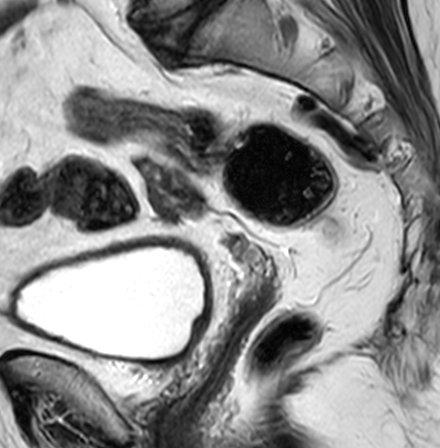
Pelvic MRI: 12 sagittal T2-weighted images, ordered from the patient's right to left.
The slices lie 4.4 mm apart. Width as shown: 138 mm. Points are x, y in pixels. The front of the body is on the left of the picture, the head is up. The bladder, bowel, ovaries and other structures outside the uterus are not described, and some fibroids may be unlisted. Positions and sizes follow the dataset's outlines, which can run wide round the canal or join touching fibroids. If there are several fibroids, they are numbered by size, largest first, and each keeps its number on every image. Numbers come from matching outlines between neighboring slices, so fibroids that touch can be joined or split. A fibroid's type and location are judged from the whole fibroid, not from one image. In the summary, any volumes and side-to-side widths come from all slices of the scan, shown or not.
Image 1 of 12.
The slice passes through the right lateral part of the uterus, away from the endometrium.
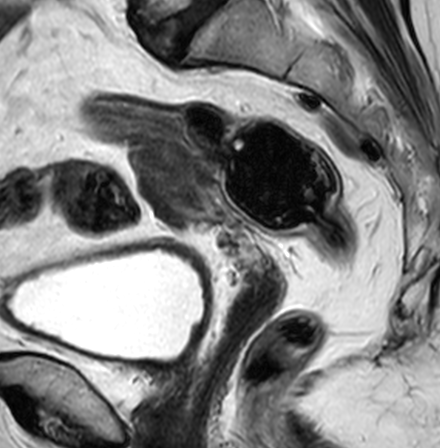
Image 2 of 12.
Level: through the right lateral part of the uterus, away from the endometrium.
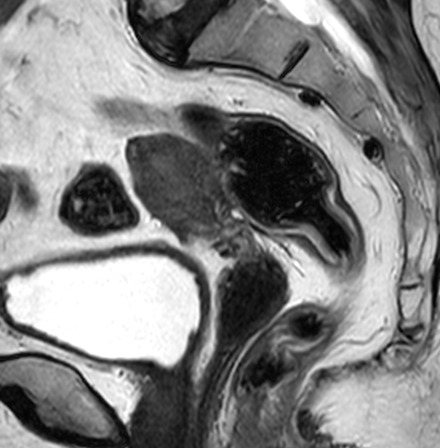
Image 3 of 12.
The plane lies through the right lateral part of the uterus, away from the endometrium.
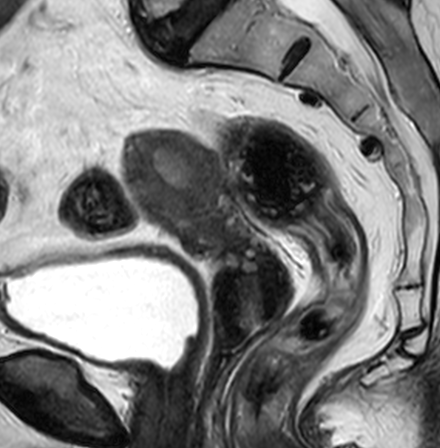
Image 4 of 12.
This image runs along the endocervical canal and up the endometrial canal. The uterus is 7.4 x 3.4 cm on this image. There are nabothian cysts, up to 5 mm.
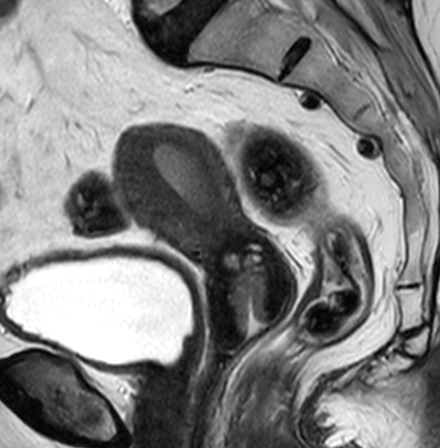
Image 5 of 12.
Level: along the endocervical canal and up the endometrial canal. A fibroid in the anterior body at (176, 226) measures 2.5 x 0.9 cm. There are nabothian cysts, up to 6 mm.
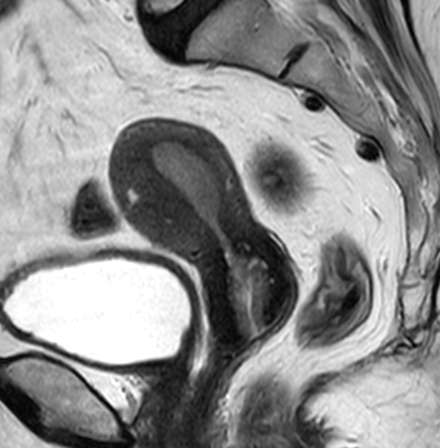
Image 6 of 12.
The slice passes along the endocervical canal and up the endometrial canal. There is a 2.7 x 1.5 cm fibroid in the anterior uterine body at (170, 223). It is T2 isointense to the myometrium.
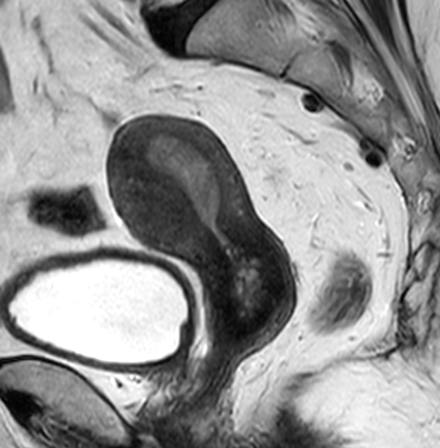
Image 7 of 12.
The slice passes through the endometrial and endocervical canals. A 3.5 x 1.6 cm fibroid is seen in the anterior body.
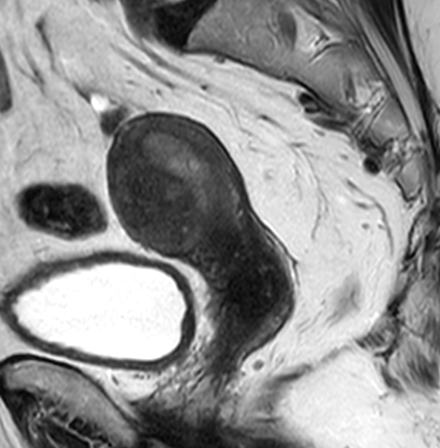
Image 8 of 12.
The slice passes through the endometrial canal. There is a 3.2 x 2.5 cm fibroid in the anterior uterine body. It is T2 isointense to the myometrium.
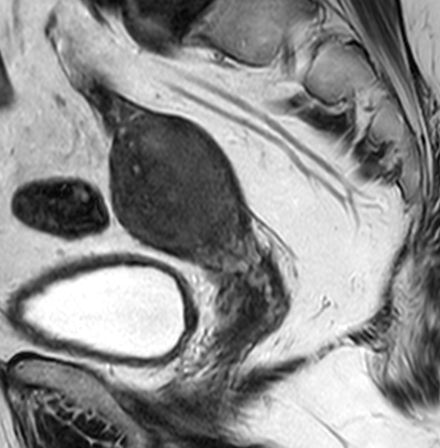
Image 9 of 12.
The slice passes through the left lateral part of the uterus. There is a 2.8 x 2.2 cm fibroid in the anterior uterine body at (152, 193).
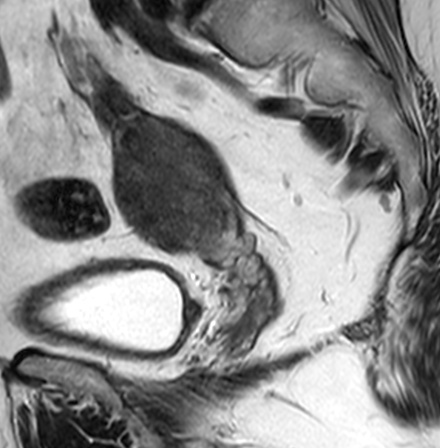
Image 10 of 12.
The slice passes through the left lateral part of the uterus, away from the endometrium. A fibroid in the anterior uterine body at (152, 207) measures 2.6 x 1.8 cm.
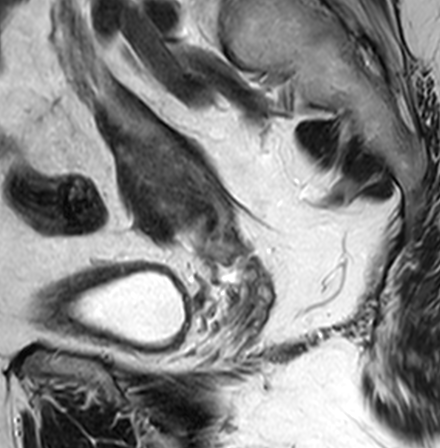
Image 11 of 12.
Level: through the left lateral part of the uterus.
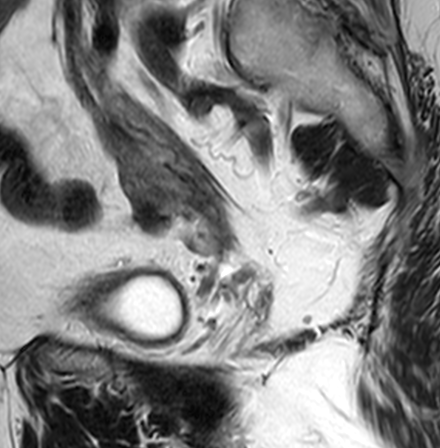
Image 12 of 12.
This image runs through the left lateral part of the uterus, away from the endometrium.
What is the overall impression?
- The uterus is anteverted.
- Uterine size with any fibroids: about 7.9 x 4.1 x 5.3 cm, 80 mL.
- A single fibroid is recorded.
- The fibroid (image 8): 3.2 x 2.5 x 2.6 cm, in the anterior body, T2 isointense to the myometrium.
- Nabothian cysts measure up to 6 mm.
- Pathology after surgery confirmed uterine fibroids.